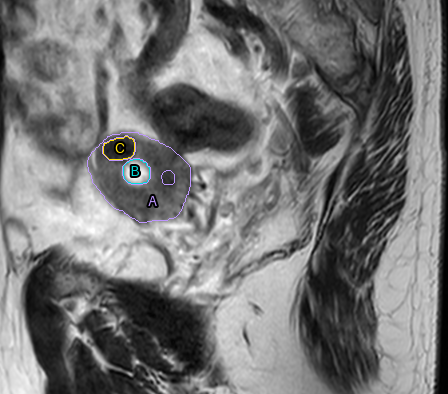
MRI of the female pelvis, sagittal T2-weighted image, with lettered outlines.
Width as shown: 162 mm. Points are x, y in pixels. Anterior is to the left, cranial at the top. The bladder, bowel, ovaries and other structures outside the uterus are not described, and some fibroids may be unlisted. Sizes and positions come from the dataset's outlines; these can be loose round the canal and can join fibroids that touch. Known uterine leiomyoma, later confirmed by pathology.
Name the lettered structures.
A: myometrium
B: endometrial canal
C: myoma 1
This image runs through the endometrial canal. At least two myomas are seen. Myoma 1 at (119, 149): 12 x 9 mm, T2 hypointense to the myometrium. Myoma 2 at (167, 177): 5 x 5 mm, in the posterior uterine body.